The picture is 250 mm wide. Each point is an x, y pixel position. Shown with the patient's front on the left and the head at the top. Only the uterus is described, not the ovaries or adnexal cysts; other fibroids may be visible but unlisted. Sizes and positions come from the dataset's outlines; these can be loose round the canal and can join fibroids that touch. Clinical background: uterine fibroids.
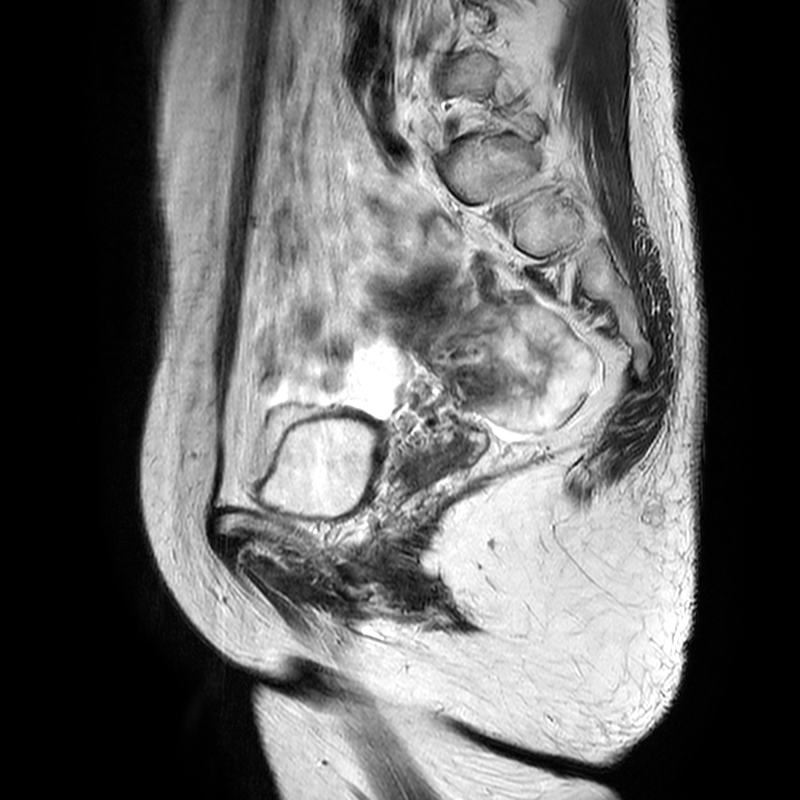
Pelvic MRI, T2-weighted sagittal image, whole slice.
The plane lies through the lateral part of the uterus. A fibroid measures 20 x 16 mm. It is T2 hypointense to the myometrium.
[{"name": "myometrium", "at": "(462, 352)"}, {"name": "fibroid", "at": "(420, 302)"}]